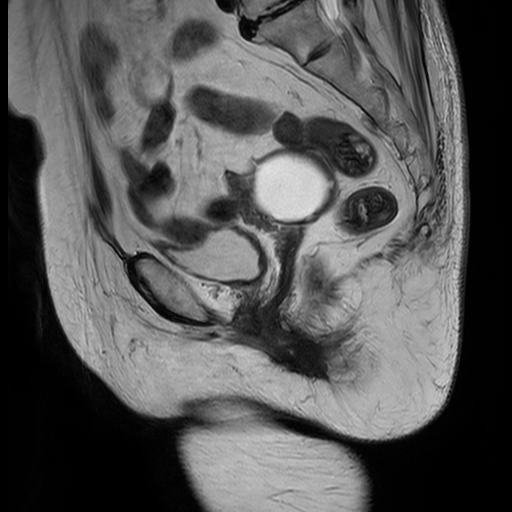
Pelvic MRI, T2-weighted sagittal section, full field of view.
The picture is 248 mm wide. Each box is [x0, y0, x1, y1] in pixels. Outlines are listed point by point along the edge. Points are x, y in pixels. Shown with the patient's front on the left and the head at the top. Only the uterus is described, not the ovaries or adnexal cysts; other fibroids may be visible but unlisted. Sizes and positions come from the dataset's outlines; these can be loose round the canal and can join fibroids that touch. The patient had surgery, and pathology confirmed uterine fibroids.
Level: through the lateral part of the uterus.
[{"name": "whole uterus", "at": "outline 225,171 232,171 245,179 251,190 254,206 271,223 272,231 246,224 243,221 232,197"}]